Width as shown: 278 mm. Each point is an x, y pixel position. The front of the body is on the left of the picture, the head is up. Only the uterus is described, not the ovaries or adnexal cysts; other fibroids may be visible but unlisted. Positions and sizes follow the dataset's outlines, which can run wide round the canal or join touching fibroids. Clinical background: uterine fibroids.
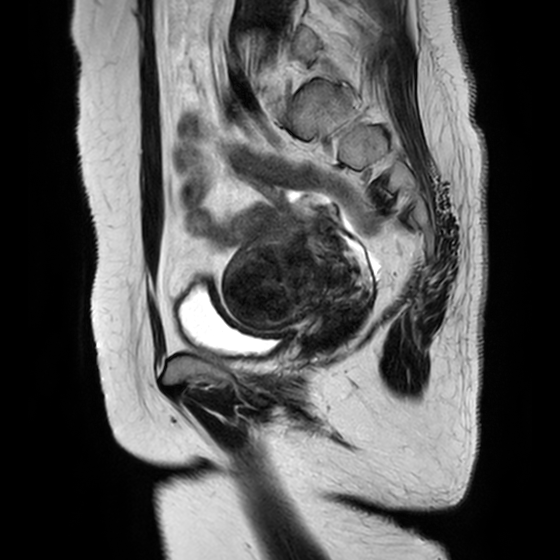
MRI of the female pelvis, T2-weighted sagittal image, whole slice.
This image runs through the lateral part of the uterus. There is a 6.3 x 4.6 cm intramural/subserosal myoma. It is heterogeneous on T2, with areas of lower and higher signal.
The cervical stroma is seen at (343, 320).
Myoma: (277, 275).